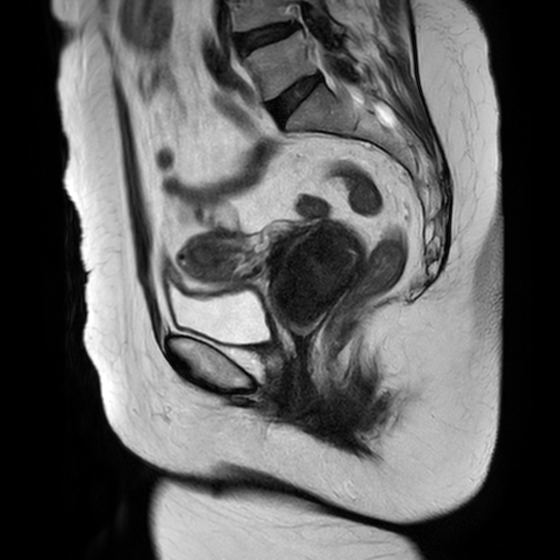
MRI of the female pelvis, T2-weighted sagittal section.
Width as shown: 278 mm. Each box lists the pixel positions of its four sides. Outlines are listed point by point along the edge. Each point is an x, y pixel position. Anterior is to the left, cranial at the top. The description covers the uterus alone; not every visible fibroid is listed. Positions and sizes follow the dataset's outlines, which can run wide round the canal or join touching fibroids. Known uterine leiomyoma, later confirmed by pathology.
This image runs through the uterine canal. There is a 54 x 34 mm fibroid. It is hypointense to the myometrium on T2.